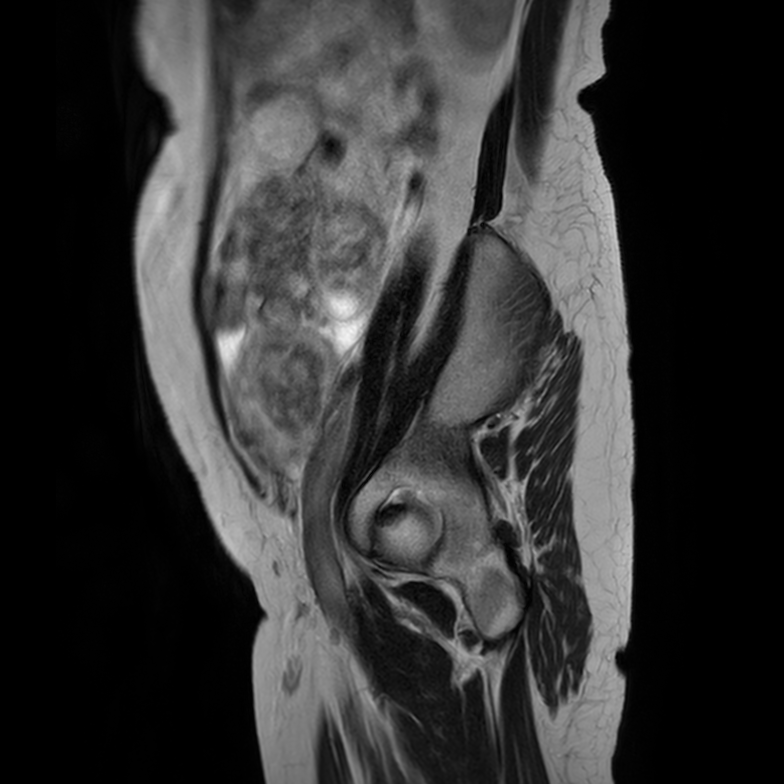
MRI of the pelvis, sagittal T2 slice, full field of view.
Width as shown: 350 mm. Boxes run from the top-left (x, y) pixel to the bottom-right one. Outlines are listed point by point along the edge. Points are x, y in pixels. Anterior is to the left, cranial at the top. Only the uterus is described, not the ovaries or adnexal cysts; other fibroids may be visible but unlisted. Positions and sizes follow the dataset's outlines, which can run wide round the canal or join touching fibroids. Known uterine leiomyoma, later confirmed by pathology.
Level: through a fibroid, away from the endometrium. A 14.1 x 7.5 cm fibroid is seen.